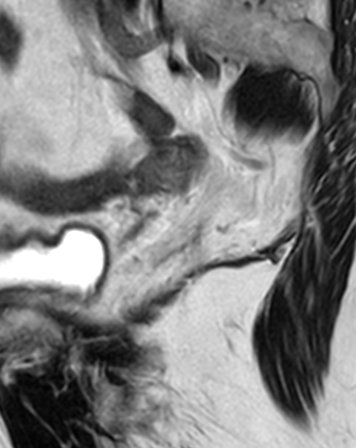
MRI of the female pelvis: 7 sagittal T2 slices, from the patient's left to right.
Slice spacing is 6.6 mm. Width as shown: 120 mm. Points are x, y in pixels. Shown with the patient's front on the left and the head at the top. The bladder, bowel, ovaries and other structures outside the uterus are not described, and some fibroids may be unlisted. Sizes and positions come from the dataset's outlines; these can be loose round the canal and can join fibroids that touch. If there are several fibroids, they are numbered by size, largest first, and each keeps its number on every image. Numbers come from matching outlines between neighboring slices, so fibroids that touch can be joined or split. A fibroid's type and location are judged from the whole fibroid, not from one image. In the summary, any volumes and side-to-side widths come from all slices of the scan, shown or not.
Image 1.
This image runs through the left lateral part of the uterus.
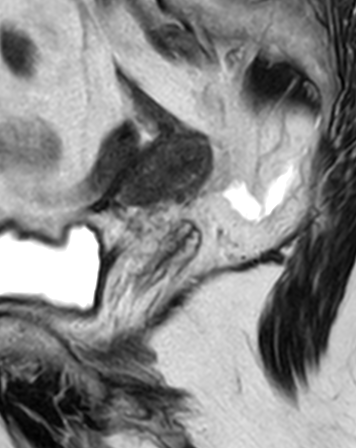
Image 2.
The slice passes through the left lateral part of the uterus.
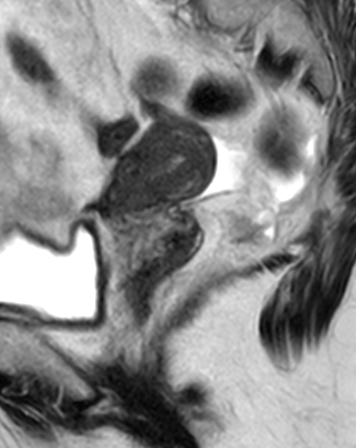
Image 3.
This image runs through the edge of the endometrial canal.
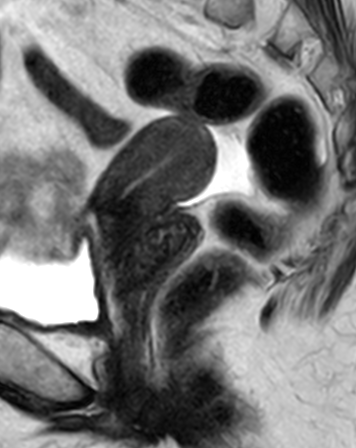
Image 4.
This image runs through the body of the uterus and its endometrium.
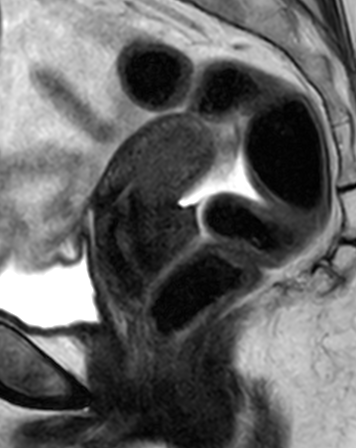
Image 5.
The plane lies through the endocervical canal, with the endometrium out of plane.
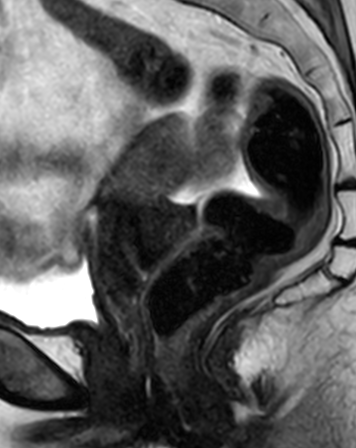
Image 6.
Level: through the cervix and its canal but beside the endometrium. A fibroid at (161, 168) measures 4 x 2 mm.
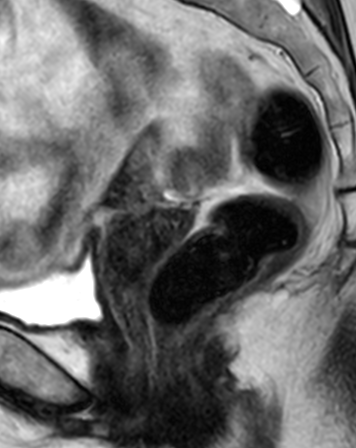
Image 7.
The plane lies through the right lateral part of the uterus.
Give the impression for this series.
A single fibroid is recorded. The fibroid (image 6): 4 x 2 mm. Pathology after surgery confirmed uterine fibroids.